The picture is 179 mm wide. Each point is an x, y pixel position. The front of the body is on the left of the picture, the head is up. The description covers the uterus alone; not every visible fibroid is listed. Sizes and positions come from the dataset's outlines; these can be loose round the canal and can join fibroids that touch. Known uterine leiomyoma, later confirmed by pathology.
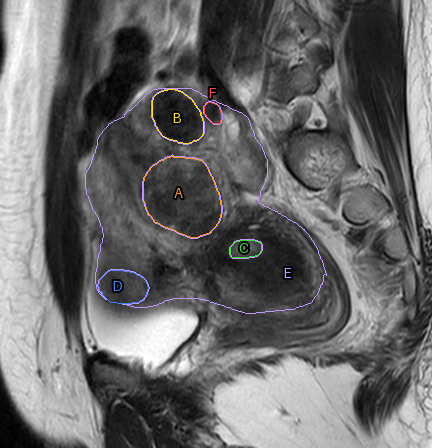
Pelvic MRI, T2-weighted sagittal image, with some structures outlined and lettered.
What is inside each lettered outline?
A: fibroid 1
B: fibroid 2
C: endometrium
D: fibroid 3
E: myometrium
F: fibroid 4
This image runs through the body of the uterus and its endometrium. Four fibroids are recorded on this image. Fibroid 1 at (179, 193): 3.7 x 3.2 cm, in the posterior body. Fibroid 2 at (177, 117): 2.6 x 2.0 cm, intramural, at the posterior fundus, T2 hypointense to the myometrium. Fibroid 3 at (119, 286): 2.1 x 1.4 cm, in the anterior body, T2 isointense to the myometrium. Fibroid 4 at (212, 110): 1.0 x 0.7 cm, intramural, in the posterior body just below the fundus, T2 hypointense to the myometrium.